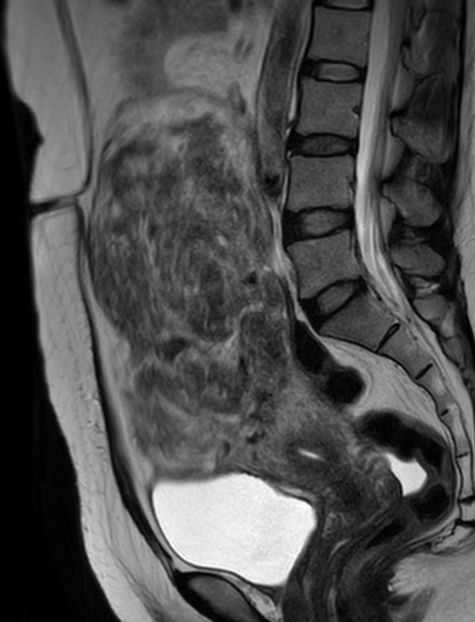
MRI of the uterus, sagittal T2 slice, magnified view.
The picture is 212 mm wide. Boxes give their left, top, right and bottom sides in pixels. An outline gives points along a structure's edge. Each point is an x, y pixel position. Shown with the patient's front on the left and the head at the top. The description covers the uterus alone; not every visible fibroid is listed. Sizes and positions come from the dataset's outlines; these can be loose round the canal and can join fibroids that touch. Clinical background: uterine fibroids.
Level: through the endometrial canal. A 172 x 99 mm subserosal myoma is seen off the fundus. More than half of it projects beyond the myometrium. It is about isointense to the myometrium on T2.